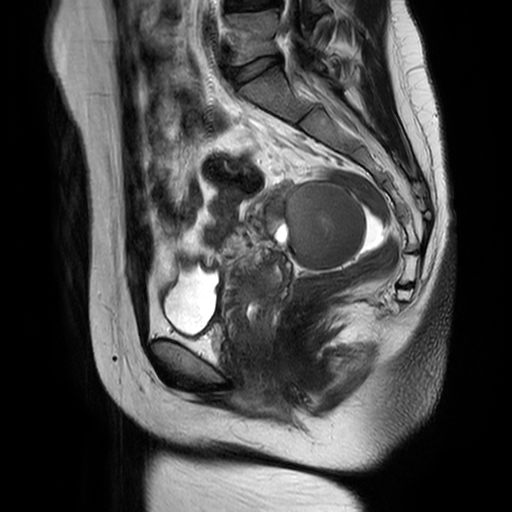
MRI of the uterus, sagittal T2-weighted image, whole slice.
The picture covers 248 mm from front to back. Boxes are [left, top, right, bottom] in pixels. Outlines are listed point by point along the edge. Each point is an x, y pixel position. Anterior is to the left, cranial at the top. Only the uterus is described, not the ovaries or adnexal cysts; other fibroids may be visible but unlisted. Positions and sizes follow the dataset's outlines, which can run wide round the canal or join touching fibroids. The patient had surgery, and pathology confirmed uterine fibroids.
The slice passes through the cervix, with little or none of the uterine body in plane.
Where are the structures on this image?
The cervix occupies box [234, 259, 277, 302].